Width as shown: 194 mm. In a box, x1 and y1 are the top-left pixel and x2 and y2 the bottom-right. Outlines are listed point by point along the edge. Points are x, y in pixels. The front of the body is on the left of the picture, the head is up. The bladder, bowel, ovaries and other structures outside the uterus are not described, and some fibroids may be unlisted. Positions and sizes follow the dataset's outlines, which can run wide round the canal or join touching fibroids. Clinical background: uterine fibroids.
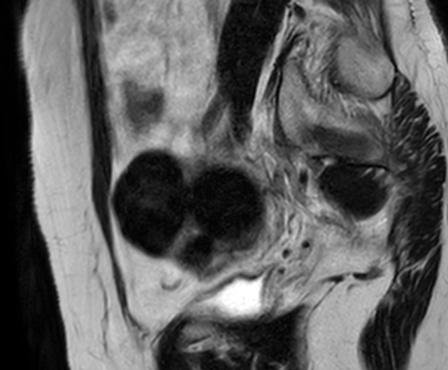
Pelvic MRI, T2-weighted sagittal image.
This image runs through the lateral part of the uterus, away from the endometrium. There is a 66 x 50 mm leiomyoma. On T2 it is hypointense relative to the myometrium.